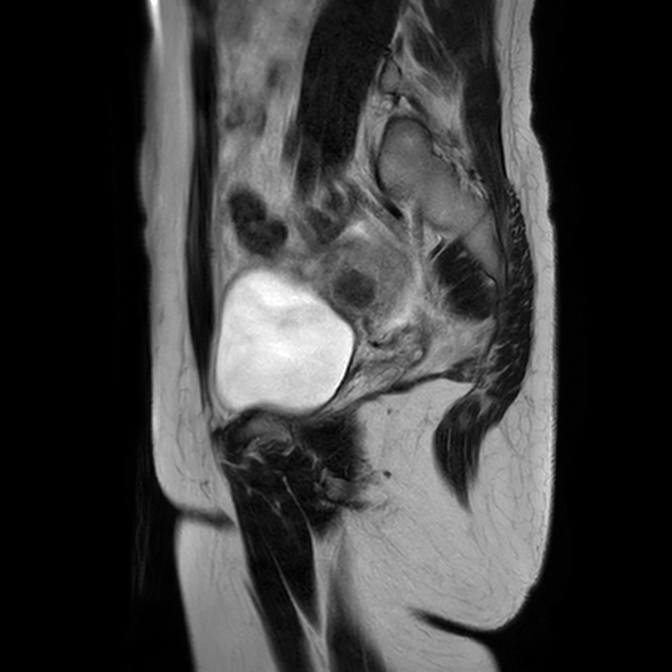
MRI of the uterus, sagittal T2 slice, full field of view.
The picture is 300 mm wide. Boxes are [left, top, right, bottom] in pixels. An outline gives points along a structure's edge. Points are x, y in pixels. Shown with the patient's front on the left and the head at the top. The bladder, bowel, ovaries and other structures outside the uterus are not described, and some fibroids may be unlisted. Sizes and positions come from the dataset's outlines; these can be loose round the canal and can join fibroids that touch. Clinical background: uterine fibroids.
Level: through the lateral part of the uterus, away from the endometrium. An intramural myoma at (354, 286) measures 19 x 16 mm. It is hypointense to the myometrium on T2.